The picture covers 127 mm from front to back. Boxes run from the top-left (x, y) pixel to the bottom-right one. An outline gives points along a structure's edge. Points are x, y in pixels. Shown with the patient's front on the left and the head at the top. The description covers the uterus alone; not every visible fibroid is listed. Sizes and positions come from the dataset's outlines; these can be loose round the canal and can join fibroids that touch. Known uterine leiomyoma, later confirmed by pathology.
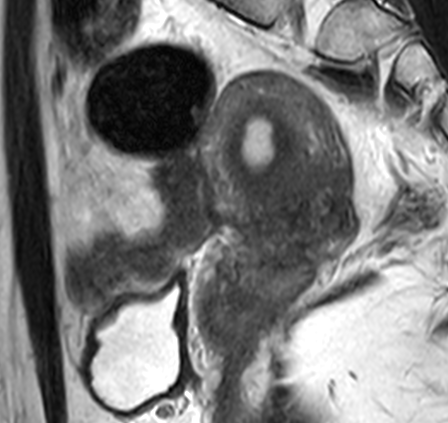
MRI of the uterus, sagittal T2-weighted image, magnified view.
Level: through the endometrial canal. A 2.5 x 2.1 cm leiomyoma is seen low in the posterior body, near the isthmus.
The uterus with any fibroids occupies box (193, 74) to (358, 351).
The endometrial canal is seen at box (241, 116) to (274, 170).
The leiomyoma lies at box (286, 166) to (351, 244).